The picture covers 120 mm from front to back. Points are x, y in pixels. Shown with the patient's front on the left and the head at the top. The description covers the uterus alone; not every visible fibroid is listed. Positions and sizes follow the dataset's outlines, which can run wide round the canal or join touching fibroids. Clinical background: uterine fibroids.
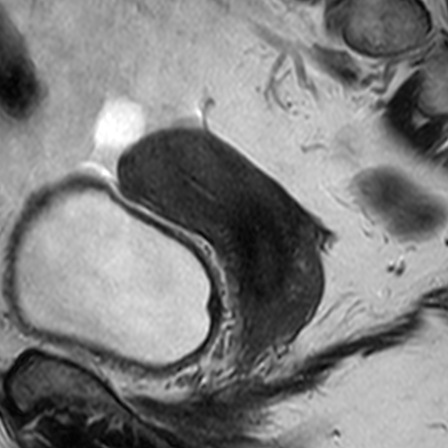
MRI of the pelvis, sagittal T2-weighted image.
The slice passes through the endocervical canal and the edge of the endometrial canal. An intramural/subserosal leiomyoma in the anterior fundus at (130, 177) measures 1.0 x 0.6 cm.